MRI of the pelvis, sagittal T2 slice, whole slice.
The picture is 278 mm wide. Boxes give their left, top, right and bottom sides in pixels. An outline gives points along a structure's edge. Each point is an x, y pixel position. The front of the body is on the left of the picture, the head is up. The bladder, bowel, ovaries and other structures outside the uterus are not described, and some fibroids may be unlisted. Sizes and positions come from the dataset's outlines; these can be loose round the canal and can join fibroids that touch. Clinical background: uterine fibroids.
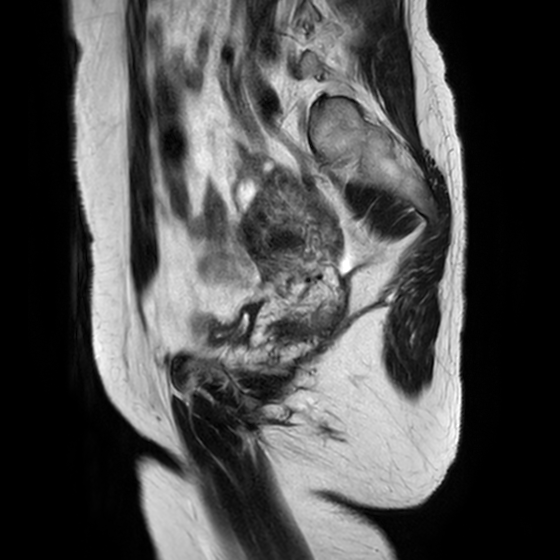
Level: through the lateral part of the uterus. Three fibroids are recorded on this image. Fibroid 1: 19 x 11 mm, intramural, T2 hypointense to the myometrium. Fibroid 2: 19 x 10 mm, intramural, T2 hypointense to the myometrium. Fibroid 3: 7 x 5 mm, intramural.
The uterus with any fibroids lies at box left=236, top=167, right=342, bottom=284.
Fibroid 1 lies at box left=267, top=230, right=304, bottom=251.
Fibroid 2: box left=244, top=229, right=267, bottom=259.
Fibroid 3 lies at box left=257, top=212, right=268, bottom=223.